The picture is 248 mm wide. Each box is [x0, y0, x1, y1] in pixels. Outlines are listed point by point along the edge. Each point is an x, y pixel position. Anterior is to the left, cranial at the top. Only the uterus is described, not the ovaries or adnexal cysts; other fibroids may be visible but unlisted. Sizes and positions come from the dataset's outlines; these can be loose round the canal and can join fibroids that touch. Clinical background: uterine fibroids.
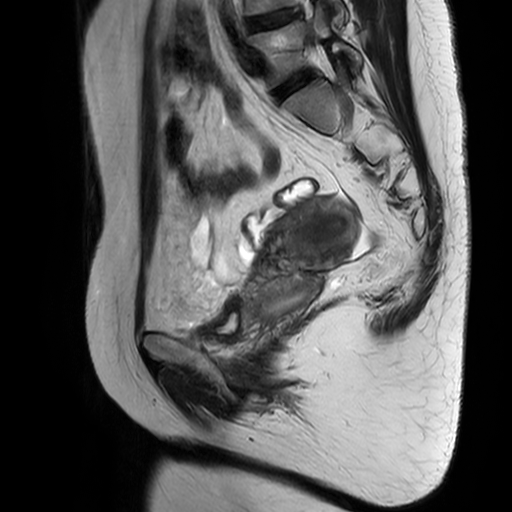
MRI of the pelvis, T2-weighted sagittal section.
The slice passes through the edge of the endometrial canal.
Structures:
- Uterus: outline 313,196 348,204 357,216 361,237 345,259 318,267 285,266 267,253 263,232 274,219
- Endometrial canal: box [336, 222, 340, 224]